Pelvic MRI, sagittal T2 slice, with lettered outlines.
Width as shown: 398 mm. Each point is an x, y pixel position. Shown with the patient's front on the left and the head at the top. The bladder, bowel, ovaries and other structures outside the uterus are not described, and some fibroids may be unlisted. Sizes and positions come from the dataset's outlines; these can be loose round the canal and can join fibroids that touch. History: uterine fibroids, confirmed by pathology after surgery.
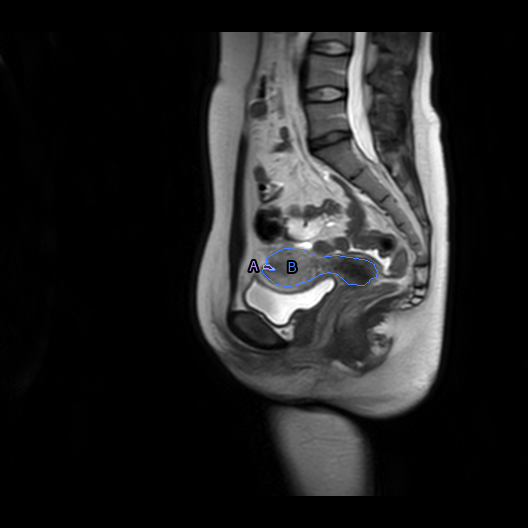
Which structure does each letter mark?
A: fibroid
B: myometrium
This image runs through the lateral part of the uterus, away from the endometrium. An intramural/subserosal fibroid at (265, 266) measures 10 x 4 mm.